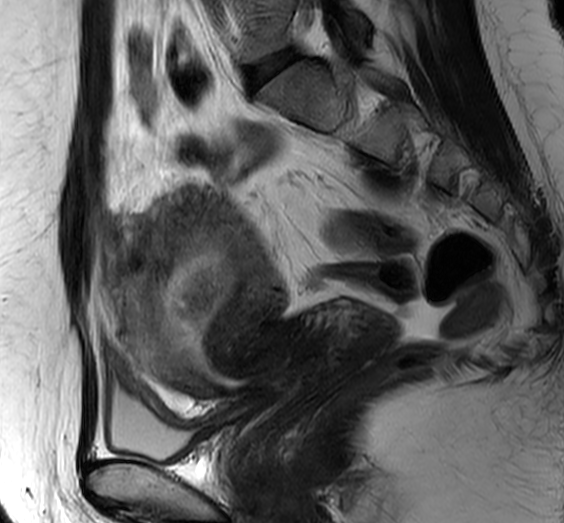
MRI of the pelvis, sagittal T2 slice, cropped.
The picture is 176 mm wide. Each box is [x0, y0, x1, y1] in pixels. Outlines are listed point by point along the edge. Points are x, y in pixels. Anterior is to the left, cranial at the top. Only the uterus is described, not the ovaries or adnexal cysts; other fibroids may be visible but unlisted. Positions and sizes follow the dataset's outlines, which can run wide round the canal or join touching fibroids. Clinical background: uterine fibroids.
Findings: The slice passes through the body of the uterus and its endometrium. A 2.6 x 1.3 cm fibroid is seen. It is larger on neighboring slices.
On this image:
- Whole uterus: outline 188,184 221,189 261,236 289,289 285,318 328,299 360,299 394,319 396,336 317,384 207,397 155,383 119,336 104,273 104,227
- Endometrial canal: outline 208,244 217,245 227,256 180,280 172,291 171,308 181,318 200,320 233,275 233,291 205,329 202,351 218,373 234,379 251,377 247,384 229,386 211,378 181,343 168,312 166,289 175,265 189,251
- Fibroid: outline 228,256 236,259 238,270 229,275 221,285 211,309 200,319 188,319 177,315 172,308 172,295 177,284 196,271
Impression: Uterine fibroid, 2.6 x 1.3 cm in this plane.